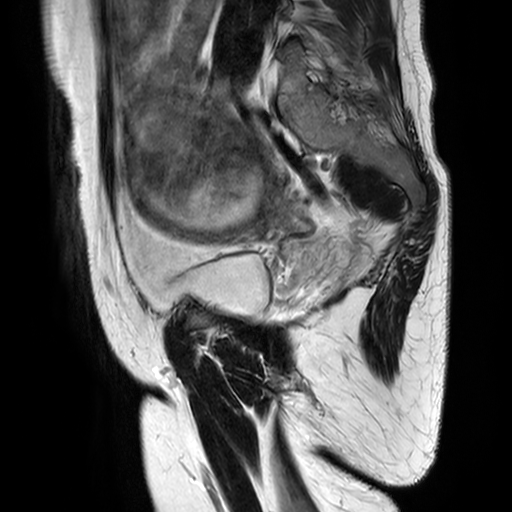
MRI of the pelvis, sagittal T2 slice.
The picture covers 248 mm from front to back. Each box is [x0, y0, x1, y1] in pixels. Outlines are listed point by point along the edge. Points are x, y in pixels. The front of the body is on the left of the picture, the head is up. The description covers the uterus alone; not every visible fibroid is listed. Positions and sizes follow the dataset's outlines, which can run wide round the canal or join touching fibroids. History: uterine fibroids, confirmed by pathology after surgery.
The plane lies through the myometrium beside the endometrial canal. An 81 x 60 mm fibroid is seen. It is heterogeneous on T2, with areas of lower and higher signal.
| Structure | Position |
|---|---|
| uterus | box [124, 84, 309, 244] |
| fibroid | box [130, 95, 265, 230] |